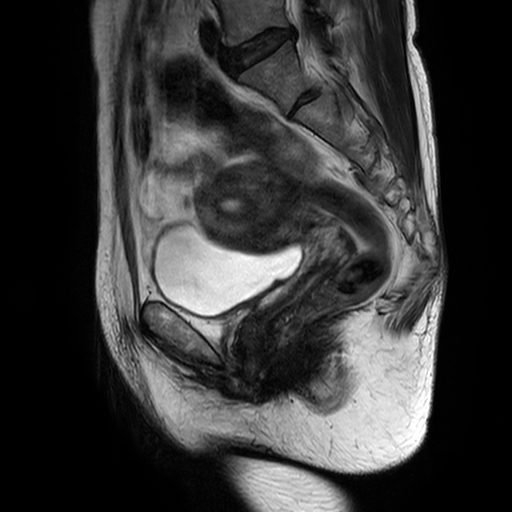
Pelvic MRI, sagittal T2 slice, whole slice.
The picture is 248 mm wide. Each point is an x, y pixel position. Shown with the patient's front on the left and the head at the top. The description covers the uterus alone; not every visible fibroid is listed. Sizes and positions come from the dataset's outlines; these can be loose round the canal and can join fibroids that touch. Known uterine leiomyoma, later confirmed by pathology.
Level: through the endometrial canal.
The myometrium is seen at (275, 208).
Endometrium: (230, 204).